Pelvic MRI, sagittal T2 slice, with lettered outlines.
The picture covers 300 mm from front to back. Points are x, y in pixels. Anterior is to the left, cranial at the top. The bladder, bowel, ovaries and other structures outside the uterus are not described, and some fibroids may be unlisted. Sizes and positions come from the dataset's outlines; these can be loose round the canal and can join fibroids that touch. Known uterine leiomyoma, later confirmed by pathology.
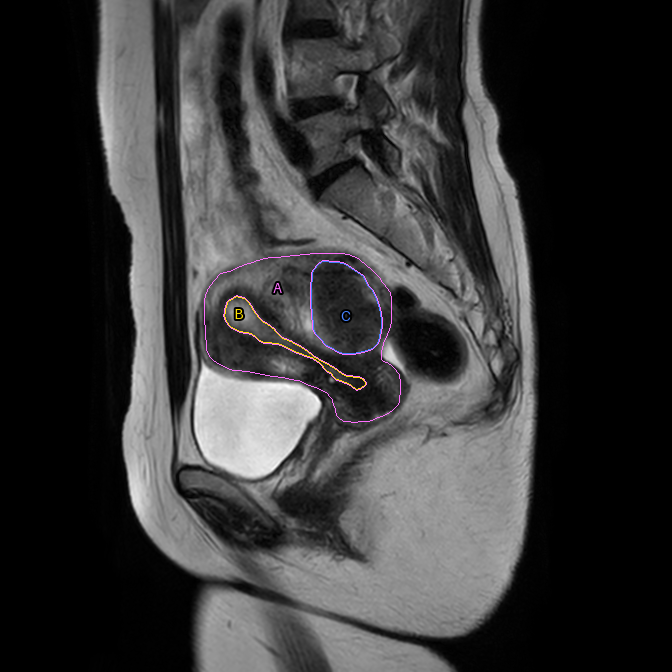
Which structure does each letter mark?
A: myometrium
B: endometrial and endocervical canal
C: leiomyoma
The plane lies through the body of the uterus and its endometrium. A leiomyoma in the posterior body just above the isthmus measures 4.5 x 3.2 cm.